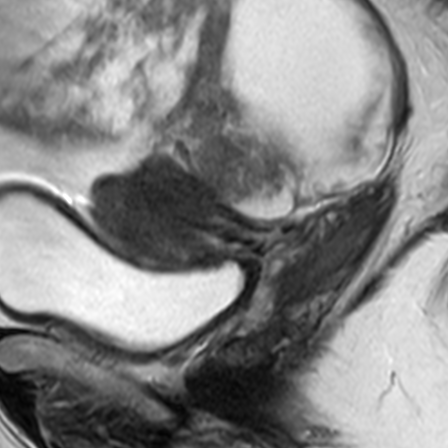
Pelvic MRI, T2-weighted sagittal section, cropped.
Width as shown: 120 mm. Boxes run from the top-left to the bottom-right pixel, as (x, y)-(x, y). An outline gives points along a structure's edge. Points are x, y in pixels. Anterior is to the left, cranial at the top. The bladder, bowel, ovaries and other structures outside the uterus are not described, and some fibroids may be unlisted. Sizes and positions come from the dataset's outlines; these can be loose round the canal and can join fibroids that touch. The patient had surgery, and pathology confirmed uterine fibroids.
The plane lies through the lateral part of the uterus, away from the endometrium.
The uterus (part 1) occupies outline (156, 156) (174, 159) (224, 210) (224, 226) (210, 250) (159, 259) (114, 241) (103, 230) (91, 206) (96, 183).
The uterus (part 2) occupies outline (326, 239) (338, 242) (342, 248) (338, 275) (320, 295) (308, 300) (291, 298) (284, 288) (286, 279) (298, 264) (298, 259) (318, 241).